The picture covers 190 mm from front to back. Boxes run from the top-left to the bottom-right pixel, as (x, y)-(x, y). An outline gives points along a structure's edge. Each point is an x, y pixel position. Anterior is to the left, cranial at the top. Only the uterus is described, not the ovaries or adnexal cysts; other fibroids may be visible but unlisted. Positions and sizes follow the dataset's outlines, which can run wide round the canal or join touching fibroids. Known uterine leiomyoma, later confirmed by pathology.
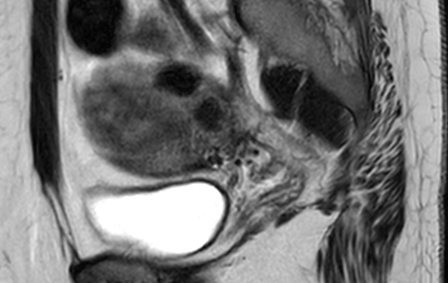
MRI of the female pelvis, sagittal T2-weighted image, cropped.
Level: through the lateral part of the uterus. This slice shows at least two fibroids. Fibroid 1: 20 x 14 mm, intramural. Fibroid 2: 15 x 14 mm, intramural. Both are T2 hypointense to the myometrium.
[{"name": "uterus", "at": "outline (116, 61) (195, 67) (238, 102) (250, 121) (249, 145) (218, 169) (181, 174) (147, 175) (104, 158) (84, 127) (82, 95) (96, 68)"}, {"name": "fibroid 1", "at": "outline (172, 64) (182, 64) (190, 68) (201, 75) (200, 83) (192, 91) (179, 96) (157, 88) (155, 75) (162, 68)"}, {"name": "fibroid 2", "at": "outline (211, 97) (221, 105) (225, 116) (224, 125) (213, 132) (199, 127) (194, 121) (193, 112) (196, 105)"}]